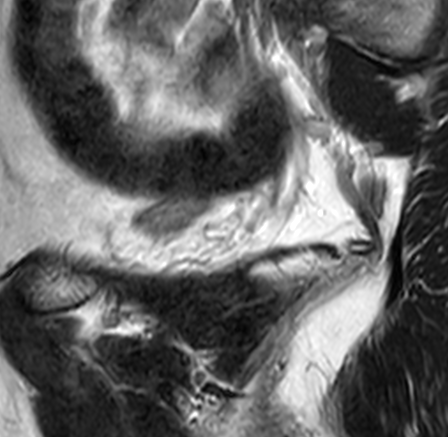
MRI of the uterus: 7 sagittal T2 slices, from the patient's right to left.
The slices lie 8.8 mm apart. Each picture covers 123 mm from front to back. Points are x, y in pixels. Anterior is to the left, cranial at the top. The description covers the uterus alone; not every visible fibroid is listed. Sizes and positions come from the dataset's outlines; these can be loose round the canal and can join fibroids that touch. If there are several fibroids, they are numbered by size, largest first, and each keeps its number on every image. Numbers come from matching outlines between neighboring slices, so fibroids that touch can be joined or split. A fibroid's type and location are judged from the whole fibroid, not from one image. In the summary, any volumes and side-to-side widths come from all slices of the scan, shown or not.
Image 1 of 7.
This image runs through the right lateral part of the uterus.
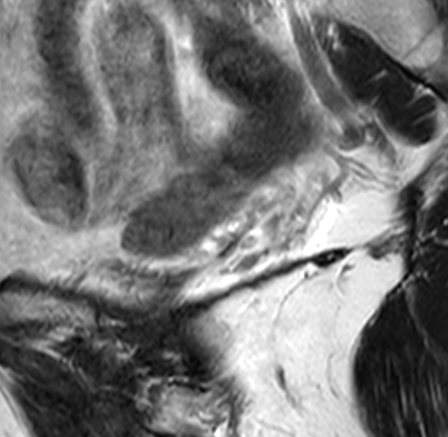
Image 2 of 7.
Level: through the right lateral part of the uterus.
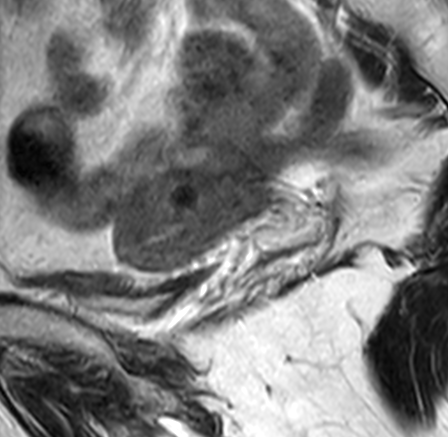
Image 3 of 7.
The slice passes through the myometrium, at the margin of the endometrial canal. An 8 x 7 mm intramural leiomyoma is seen at (184, 196).
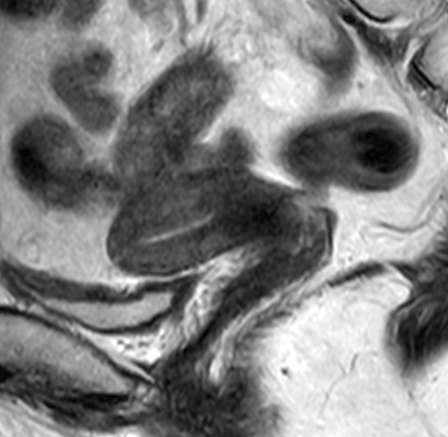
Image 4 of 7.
The slice passes through the body of the uterus and its endometrium.
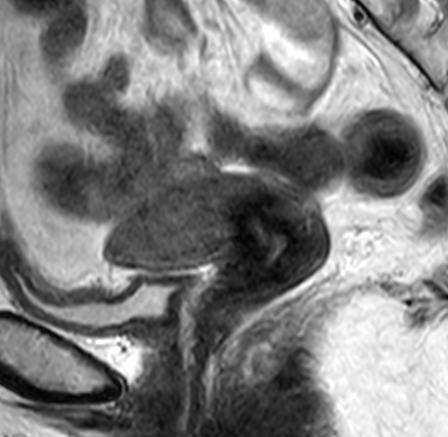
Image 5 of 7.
The plane lies through the endocervical canal, with the endometrium out of plane.
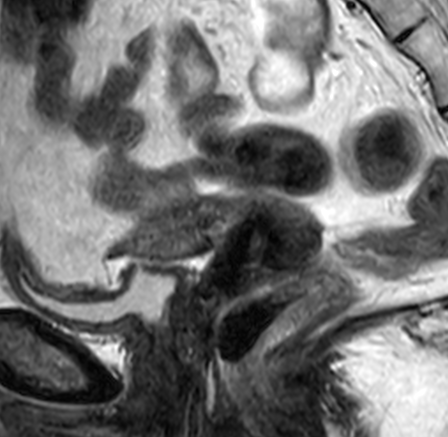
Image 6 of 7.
The slice passes through the cervix and its canal but beside the endometrium.
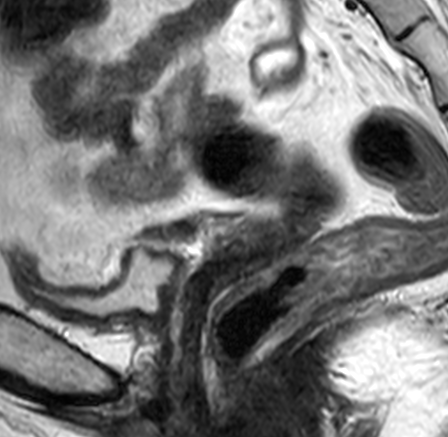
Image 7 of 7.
The slice passes through the left lateral part of the uterus.
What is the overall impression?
A single leiomyoma is recorded. The leiomyoma (image 3): 8 x 7 mm, intramural. The diagnosis of leiomyoma was confirmed by pathology.